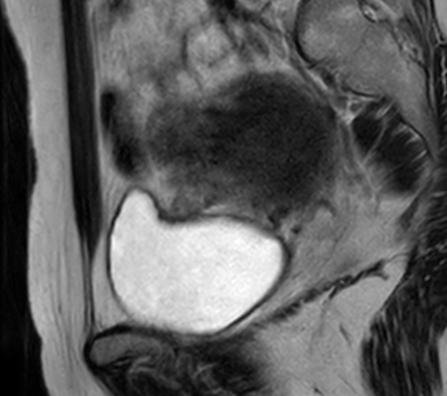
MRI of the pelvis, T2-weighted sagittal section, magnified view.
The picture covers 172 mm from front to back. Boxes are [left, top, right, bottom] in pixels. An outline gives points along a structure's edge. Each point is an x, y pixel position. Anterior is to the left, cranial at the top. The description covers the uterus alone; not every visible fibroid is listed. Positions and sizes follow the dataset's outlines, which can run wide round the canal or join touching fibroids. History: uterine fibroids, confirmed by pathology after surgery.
The plane lies through the lateral part of the uterus. A fibroid measures 5.3 x 4.2 cm. It is larger on neighboring slices. It is T2 hypointense to the myometrium.
The uterus with any fibroids occupies box [150, 74, 338, 220].
Fibroid: box [204, 87, 329, 200].